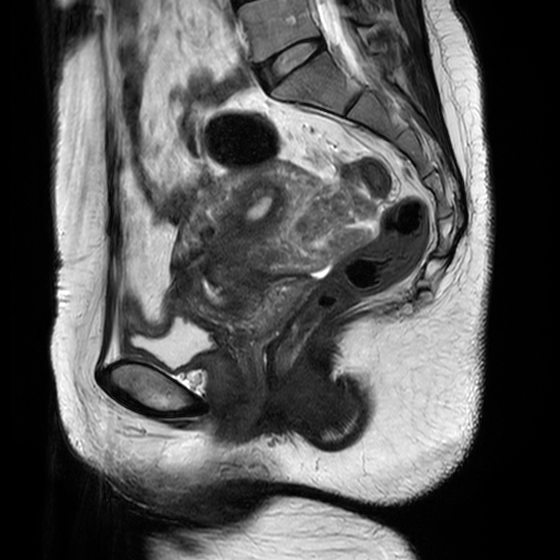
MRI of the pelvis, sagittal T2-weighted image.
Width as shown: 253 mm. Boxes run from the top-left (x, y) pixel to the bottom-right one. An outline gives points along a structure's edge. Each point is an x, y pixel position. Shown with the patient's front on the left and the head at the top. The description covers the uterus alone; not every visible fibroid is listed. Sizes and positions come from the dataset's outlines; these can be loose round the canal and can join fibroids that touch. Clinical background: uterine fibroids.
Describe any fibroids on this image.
A leiomyoma in the posterior fundus measures 4.2 x 3.2 cm.
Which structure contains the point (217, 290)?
Nabothian cyst.
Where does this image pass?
The plane lies through the body of the uterus and its endometrium.
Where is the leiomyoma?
Box (288, 181) to (377, 256).
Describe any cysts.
There is a nabothian cyst of 4 mm.